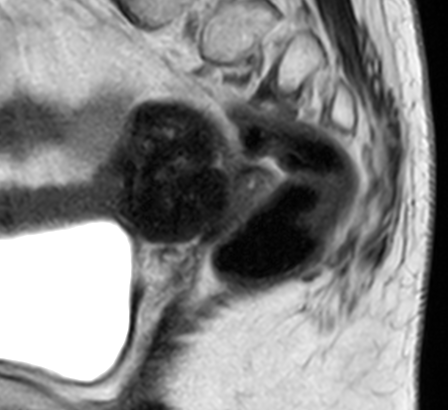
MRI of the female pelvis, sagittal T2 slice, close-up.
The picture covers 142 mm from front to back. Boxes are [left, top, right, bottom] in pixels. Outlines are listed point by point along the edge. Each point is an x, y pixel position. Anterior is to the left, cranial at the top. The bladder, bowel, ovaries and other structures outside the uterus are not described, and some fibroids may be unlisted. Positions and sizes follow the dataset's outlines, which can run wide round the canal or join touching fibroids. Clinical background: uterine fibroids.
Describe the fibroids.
A leiomyoma measures 48 x 35 mm. On T2 it is hypointense relative to the myometrium.
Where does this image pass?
Level: through the lateral part of the uterus.
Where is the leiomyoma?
Box [122, 100, 226, 245].